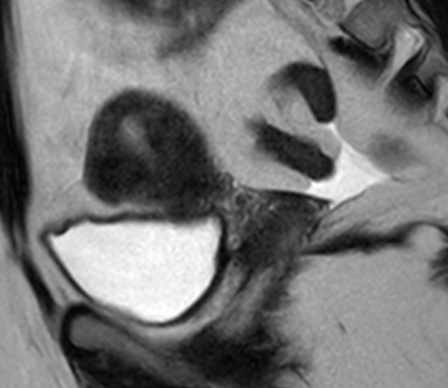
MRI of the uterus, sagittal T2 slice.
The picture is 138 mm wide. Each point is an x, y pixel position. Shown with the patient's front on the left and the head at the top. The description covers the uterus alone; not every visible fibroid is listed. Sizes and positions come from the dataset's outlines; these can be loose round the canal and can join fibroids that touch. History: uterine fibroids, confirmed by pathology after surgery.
The plane lies through the endometrial canal. There is a 1.3 x 1.0 cm fibroid in the anterior uterine body. It is hypointense to the myometrium on T2.
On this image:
- Myometrium: (187, 172)
- Endometrium: (134, 134)
- Fibroid: (116, 174)